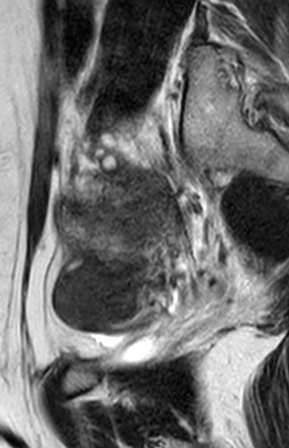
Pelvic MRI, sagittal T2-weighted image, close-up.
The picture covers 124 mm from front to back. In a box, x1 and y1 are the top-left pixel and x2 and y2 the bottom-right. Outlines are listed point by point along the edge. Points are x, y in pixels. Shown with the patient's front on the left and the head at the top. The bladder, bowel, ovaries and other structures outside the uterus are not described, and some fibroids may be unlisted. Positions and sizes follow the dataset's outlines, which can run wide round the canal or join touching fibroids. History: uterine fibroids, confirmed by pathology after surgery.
This image runs through the lateral part of the uterus, away from the endometrium. An intramural/subserosal myoma measures 46 x 36 mm. It is hypointense to the myometrium on T2.
The uterus lies at box x1=51 y1=169 x2=192 y2=333.
Myoma: box x1=51 y1=250 x2=147 y2=333.